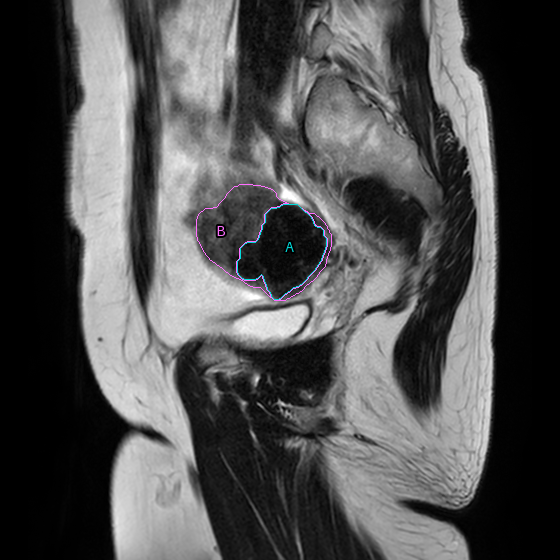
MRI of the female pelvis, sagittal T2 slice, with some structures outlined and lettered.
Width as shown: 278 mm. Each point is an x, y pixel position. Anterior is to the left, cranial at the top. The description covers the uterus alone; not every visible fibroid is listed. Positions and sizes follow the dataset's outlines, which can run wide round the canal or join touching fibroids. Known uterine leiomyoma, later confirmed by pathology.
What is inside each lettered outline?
A: myoma
B: myometrium
This image runs through the lateral part of the uterus. A 49 x 41 mm intramural/subserosal myoma is seen. It is T2 hypointense to the myometrium.